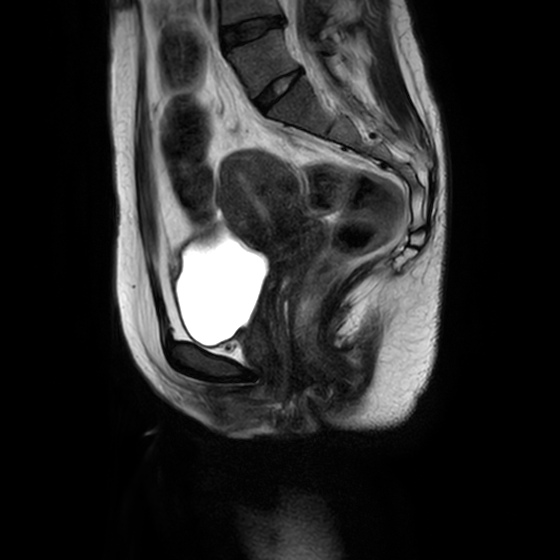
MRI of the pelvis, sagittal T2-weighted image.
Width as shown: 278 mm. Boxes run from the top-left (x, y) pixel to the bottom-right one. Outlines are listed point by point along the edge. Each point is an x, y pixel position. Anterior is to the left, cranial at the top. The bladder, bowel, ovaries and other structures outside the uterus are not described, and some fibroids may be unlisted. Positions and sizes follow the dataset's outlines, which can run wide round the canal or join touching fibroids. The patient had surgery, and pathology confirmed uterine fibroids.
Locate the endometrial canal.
Outline 240,174 249,184 259,204 268,213 267,218 263,218 256,210 248,193 241,184.
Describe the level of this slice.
The slice passes through the body of the uterus and its endometrium.
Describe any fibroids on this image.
Two fibroids are recorded on this image. Fibroid 1 at (286, 183): 12 x 9 mm, intramural, in the posterior body. Fibroid 2 at (263, 187): 8 x 5 mm. Fibroid 1 lies 12 mm from the endometrium.